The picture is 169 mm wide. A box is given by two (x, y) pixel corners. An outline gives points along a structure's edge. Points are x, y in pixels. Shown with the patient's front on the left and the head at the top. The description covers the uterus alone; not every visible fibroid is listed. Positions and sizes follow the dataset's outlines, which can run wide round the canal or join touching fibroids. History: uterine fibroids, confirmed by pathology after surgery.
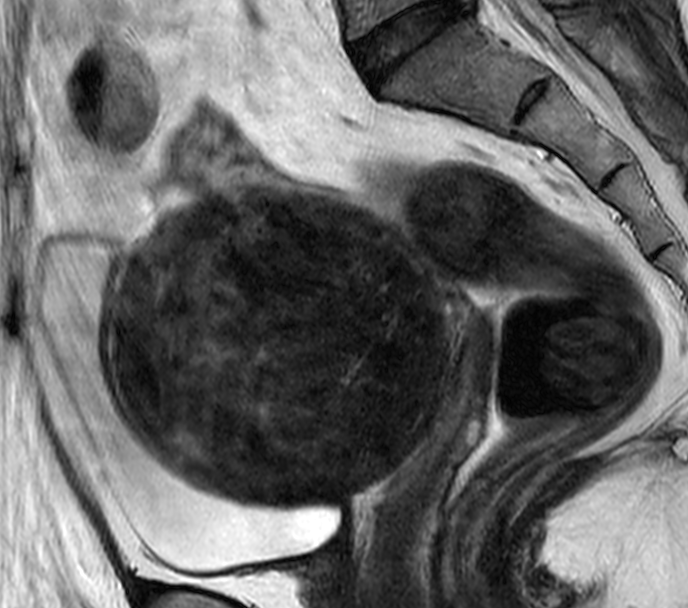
MRI of the female pelvis, sagittal T2-weighted image.
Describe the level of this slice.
The slice passes through the lateral part of the uterus, away from the endometrium.
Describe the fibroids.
There is an 8.7 x 7.7 cm myoma. It is hypointense to the myometrium on T2.
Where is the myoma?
Box (113, 190)-(444, 502).